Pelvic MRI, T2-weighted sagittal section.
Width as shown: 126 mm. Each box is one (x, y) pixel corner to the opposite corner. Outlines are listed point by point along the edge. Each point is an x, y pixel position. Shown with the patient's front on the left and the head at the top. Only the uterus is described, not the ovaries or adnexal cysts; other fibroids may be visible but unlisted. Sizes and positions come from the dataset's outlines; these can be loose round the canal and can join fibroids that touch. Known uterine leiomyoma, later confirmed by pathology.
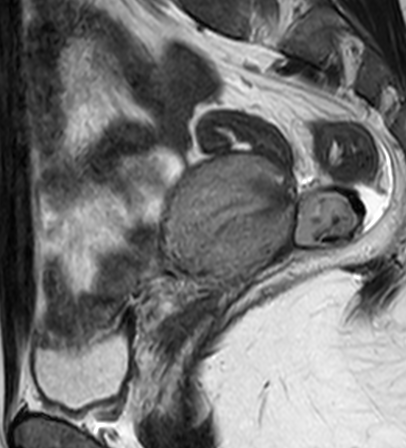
The plane lies through the myometrium, at the margin of the endometrial canal.
[{"name": "uterus", "at": "box (164, 154) to (292, 278)"}, {"name": "endometrial canal", "at": "outline 245,204 265,204 248,212 234,214 217,229 217,225 228,211"}]